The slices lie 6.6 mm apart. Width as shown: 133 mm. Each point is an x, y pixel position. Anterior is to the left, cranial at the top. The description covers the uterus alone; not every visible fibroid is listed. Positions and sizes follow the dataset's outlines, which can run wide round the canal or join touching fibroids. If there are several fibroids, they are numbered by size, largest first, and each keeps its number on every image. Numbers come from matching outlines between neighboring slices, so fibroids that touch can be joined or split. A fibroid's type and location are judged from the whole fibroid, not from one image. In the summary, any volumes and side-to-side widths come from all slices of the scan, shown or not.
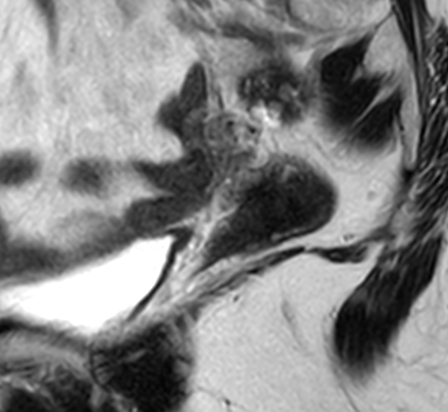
Pelvic MRI: 8 sagittal T2 slices, from the patient's right to left.
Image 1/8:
This image runs through the cervix. Points: cervical stroma (276, 208).
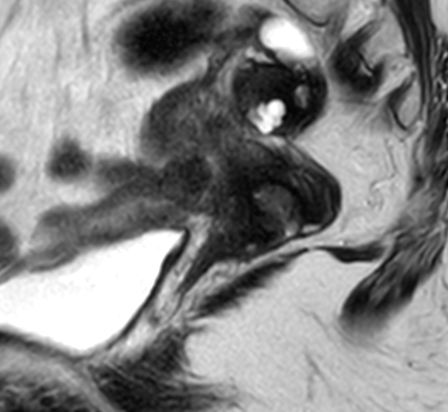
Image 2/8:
Level: through the endocervical canal, with the endometrium out of plane. This slice shows at least two fibroids. Fibroid 2: 11 x 11 mm, intramural, T2 hypointense to the myometrium. Fibroid 3: 8 x 4 mm, intramural, in the posterior uterine body. Points: myometrium (243, 161), endocervical canal (278, 201), fibroid 2 (194, 174), fibroid 3 (223, 122).
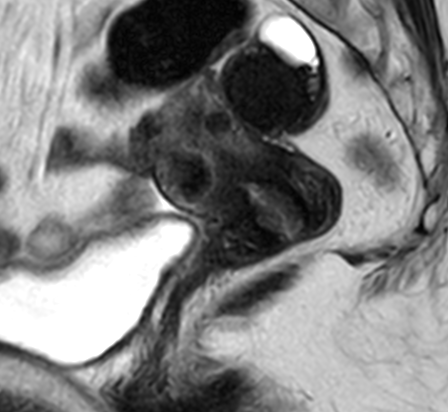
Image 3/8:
This image runs through the endocervical canal, with the endometrium out of plane. This slice shows at least three fibroids. Fibroid 2: 16 x 11 mm, intramural, T2 hypointense to the myometrium. Fibroid 3: 8 x 8 mm, intramural, in the posterior uterine body. Fibroid 4: 8 x 8 mm, subserosal, off the anterior fundus. Points: myometrium (240, 158), endocervical canal (276, 211), fibroid 2 (191, 176), fibroid 3 (218, 124), fibroid 4 (146, 127).
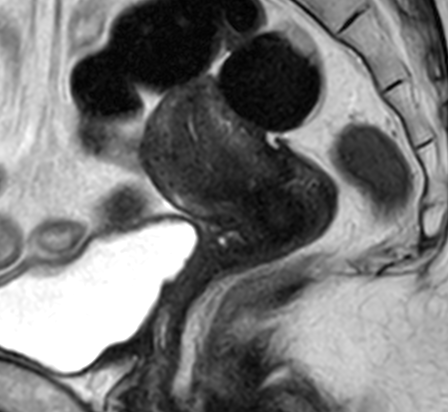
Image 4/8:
This image runs through the myometrium, at the margin of the endometrial canal. Points: myometrium (226, 174), endometrium (191, 127).
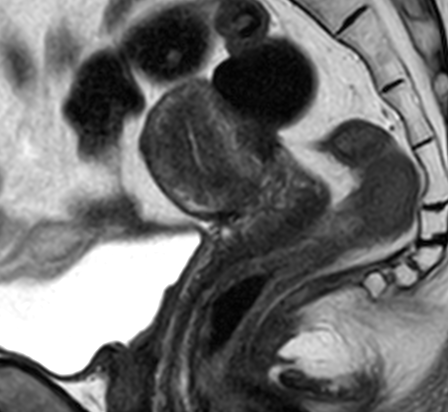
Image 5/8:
The slice passes through the edge of the endometrial canal. At least one fibroid is seen. Fibroid 1: 14 x 10 mm, intramural/subserosal, in the posterior isthmus, T2 hypointense to the myometrium. Points: myometrium (233, 173), endometrium (191, 134), fibroid 1 (256, 137).
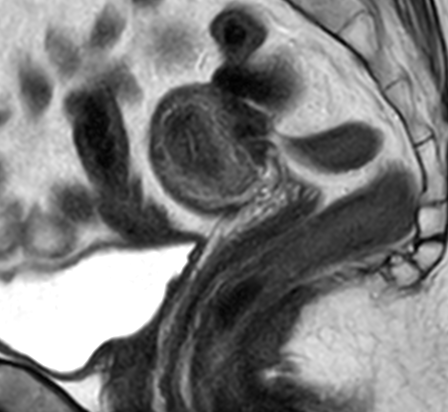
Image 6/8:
The plane lies through the edge of the endometrial canal. At least one fibroid is seen. Fibroid 1: 24 x 11 mm, intramural/subserosal, in the posterior isthmus, T2 hypointense to the myometrium. Points: myometrium (221, 178), endometrium (191, 143), fibroid 1 (250, 126).
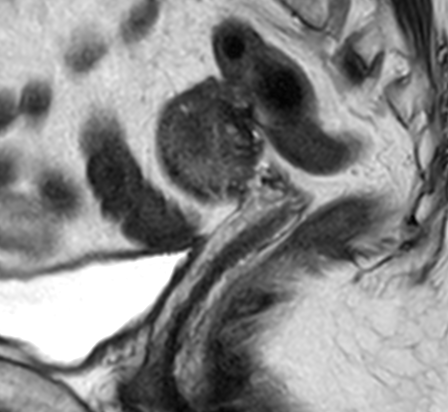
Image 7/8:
The slice passes through the left lateral part of the uterus, away from the endometrium. Points: myometrium (209, 149).
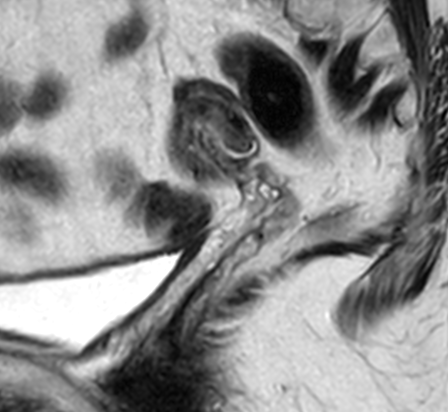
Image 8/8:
Level: through the left lateral part of the uterus. Points: myometrium (209, 139).
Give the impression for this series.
The uterus is anteverted. At least four fibroids are recorded. Fibroid 1, the largest (image 6): 24 x 11 mm, intramural/subserosal, at the posterior isthmus, T2 hypointense to the myometrium. Fibroid 2 (image 3): 16 x 11 mm, intramural, T2 hypointense to the myometrium. Fibroid 3 (image 3): 8 x 8 mm, intramural, in the posterior uterine body. Pathology after surgery confirmed uterine fibroids.